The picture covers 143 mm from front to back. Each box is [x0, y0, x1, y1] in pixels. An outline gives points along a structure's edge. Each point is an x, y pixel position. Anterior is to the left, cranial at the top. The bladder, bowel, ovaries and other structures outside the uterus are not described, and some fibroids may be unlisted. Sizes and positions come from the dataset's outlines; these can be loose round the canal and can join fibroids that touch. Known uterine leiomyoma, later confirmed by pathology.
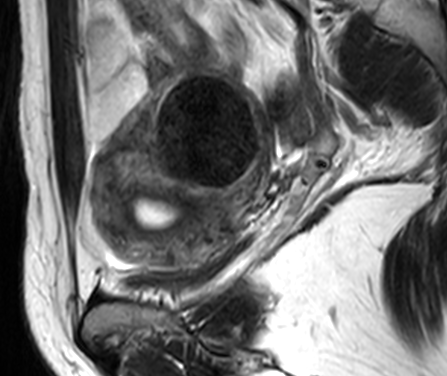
MRI of the female pelvis, T2-weighted sagittal section, cropped.
This image runs through the body of the uterus and its endometrium. There is a 37 x 33 mm fibroid in the posterior body just above the isthmus. On T2 it is hypointense relative to the myometrium.
Uterus with any fibroids: box [90, 68, 271, 264].
Endometrium: box [132, 196, 181, 228].
The fibroid lies at box [158, 76, 258, 186].